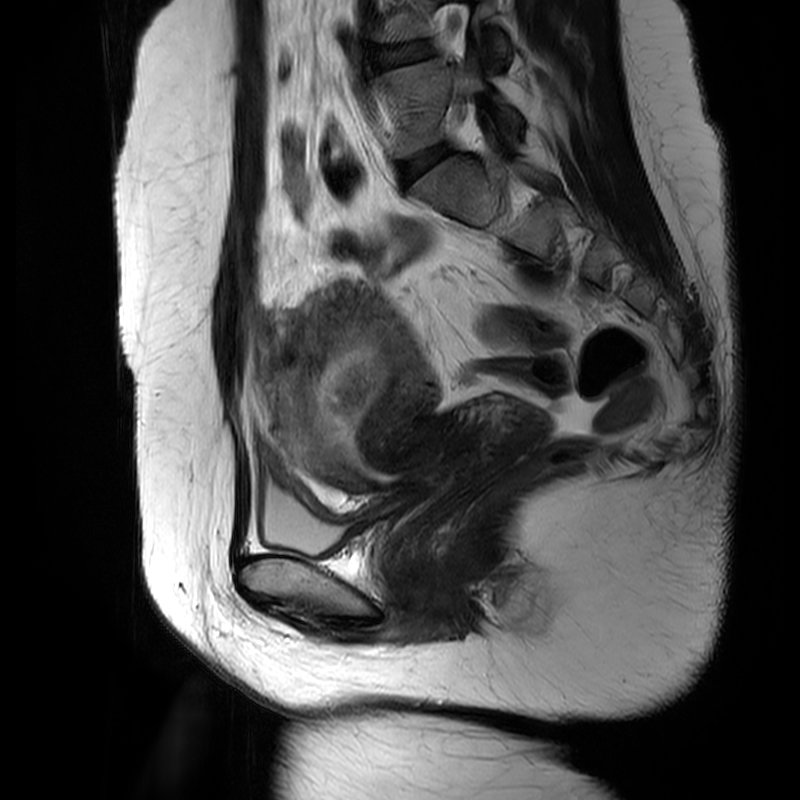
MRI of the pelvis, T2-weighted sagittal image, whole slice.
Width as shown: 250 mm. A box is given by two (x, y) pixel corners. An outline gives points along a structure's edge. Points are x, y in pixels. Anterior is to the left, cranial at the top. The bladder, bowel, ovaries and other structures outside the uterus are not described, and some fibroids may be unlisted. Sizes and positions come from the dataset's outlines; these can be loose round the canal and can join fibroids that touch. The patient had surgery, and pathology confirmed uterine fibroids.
Findings: The slice passes through the endometrial canal. A 26 x 13 mm fibroid is seen at (346, 393).
Impression: Uterine fibroid, 26 x 13 mm in this plane.